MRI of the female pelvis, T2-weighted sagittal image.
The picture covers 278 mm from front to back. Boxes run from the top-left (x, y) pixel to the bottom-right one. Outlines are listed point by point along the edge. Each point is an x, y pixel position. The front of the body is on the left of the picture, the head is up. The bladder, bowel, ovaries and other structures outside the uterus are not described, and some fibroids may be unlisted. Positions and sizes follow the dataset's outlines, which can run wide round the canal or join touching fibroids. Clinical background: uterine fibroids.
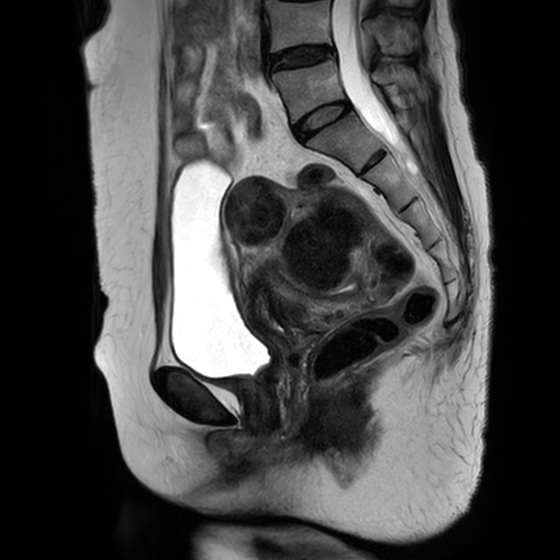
The plane lies along the endocervical canal and up the endometrial canal. Size of the uterus in this plane: 10.1 x 8.8 cm, fibroids included. This slice shows at least three fibroids. Fibroid 1: 4.5 x 3.9 cm, in the anterior uterine body. Fibroid 2: 3.5 x 3.0 cm, intramural/subserosal, in the anterior body just above the isthmus. Fibroid 3: 2.2 x 2.1 cm, at the fundus. All are T2 hypointense to the myometrium.
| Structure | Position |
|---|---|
| uterus | outline 258,176 292,190 324,185 360,197 387,232 410,250 411,279 387,302 360,309 327,330 318,330 312,341 286,357 245,317 223,226 229,190 245,178 |
| endometrium | outline 280,271 284,272 296,283 304,285 307,289 318,292 335,291 351,284 357,284 351,292 321,297 313,296 312,294 308,294 288,282 278,272 |
| endocervical canal | outline 262,297 269,317 282,330 274,330 271,328 262,316 259,309 259,301 |
| fibroid 1 | outline 323,201 362,220 363,241 349,251 352,266 336,286 313,289 290,273 283,249 296,225 309,219 |
| fibroid 2 | outline 258,176 267,178 283,202 286,217 277,236 250,245 242,242 232,231 227,222 226,209 236,185 245,178 |
| fibroid 3 | outline 393,241 396,243 396,251 411,259 413,263 412,273 410,276 405,274 399,278 381,281 382,267 375,260 376,250 386,243 |